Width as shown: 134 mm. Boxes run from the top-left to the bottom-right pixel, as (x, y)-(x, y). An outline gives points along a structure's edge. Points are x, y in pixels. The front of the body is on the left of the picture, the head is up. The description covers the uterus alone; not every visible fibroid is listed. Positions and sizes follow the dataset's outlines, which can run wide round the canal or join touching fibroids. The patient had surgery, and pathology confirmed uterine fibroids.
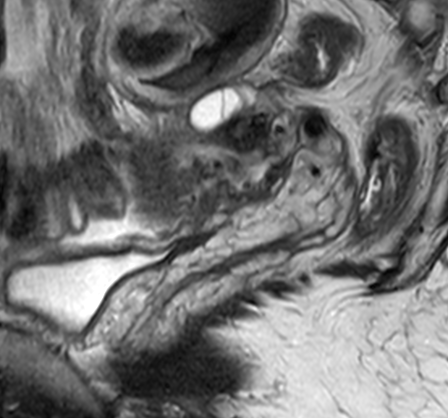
MRI of the female pelvis, sagittal T2 slice, cropped.
Level: through the lateral part of the uterus, away from the endometrium.
The whole uterus is seen at box (128, 134)-(203, 222).